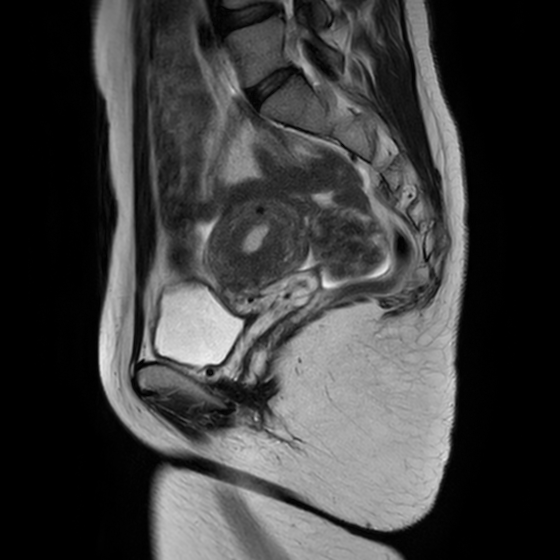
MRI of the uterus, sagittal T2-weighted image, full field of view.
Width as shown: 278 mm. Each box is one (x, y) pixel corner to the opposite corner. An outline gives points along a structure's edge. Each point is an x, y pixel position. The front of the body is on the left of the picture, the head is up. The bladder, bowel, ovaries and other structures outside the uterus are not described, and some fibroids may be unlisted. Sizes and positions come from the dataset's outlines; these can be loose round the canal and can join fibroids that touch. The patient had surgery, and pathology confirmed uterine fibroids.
This image runs through the endometrial canal. There is a 41 x 35 mm subserosal myoma off the posterior fundus. More than half of it projects beyond the myometrium. It is heterogeneous on T2, with areas of lower and higher signal.